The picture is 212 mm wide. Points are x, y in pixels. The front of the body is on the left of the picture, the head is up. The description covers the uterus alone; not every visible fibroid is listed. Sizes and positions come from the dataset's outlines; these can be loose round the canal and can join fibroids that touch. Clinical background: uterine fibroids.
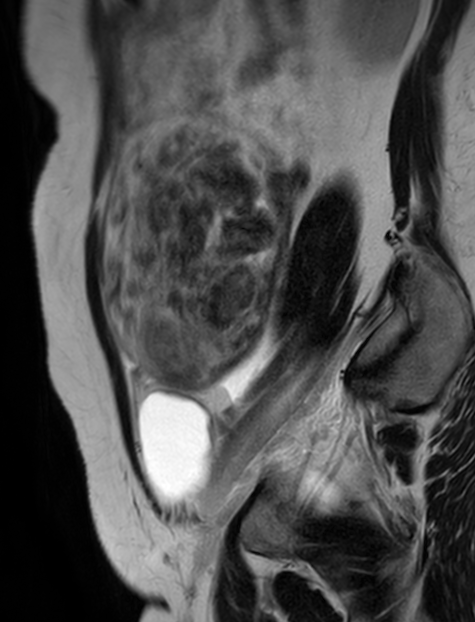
MRI of the female pelvis, sagittal T2 slice, cropped.
Findings: Level: through fibroid tissue at the edge of the uterus. There is a 124 x 88 mm fibroid. It has heterogeneous T2 signal.
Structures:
- Fibroid: (197, 209)
Impression: Uterine fibroid, 124 x 88 mm in this plane.